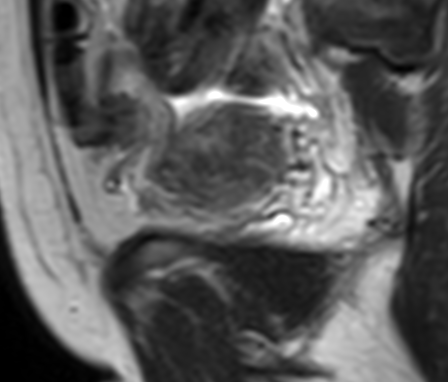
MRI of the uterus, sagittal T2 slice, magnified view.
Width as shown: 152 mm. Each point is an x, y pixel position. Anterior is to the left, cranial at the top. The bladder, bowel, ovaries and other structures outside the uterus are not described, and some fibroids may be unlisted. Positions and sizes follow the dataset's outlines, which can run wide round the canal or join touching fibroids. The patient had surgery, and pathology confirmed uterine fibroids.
The plane lies through the lateral part of the uterus, away from the endometrium.
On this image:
- Myometrium: (227, 154)